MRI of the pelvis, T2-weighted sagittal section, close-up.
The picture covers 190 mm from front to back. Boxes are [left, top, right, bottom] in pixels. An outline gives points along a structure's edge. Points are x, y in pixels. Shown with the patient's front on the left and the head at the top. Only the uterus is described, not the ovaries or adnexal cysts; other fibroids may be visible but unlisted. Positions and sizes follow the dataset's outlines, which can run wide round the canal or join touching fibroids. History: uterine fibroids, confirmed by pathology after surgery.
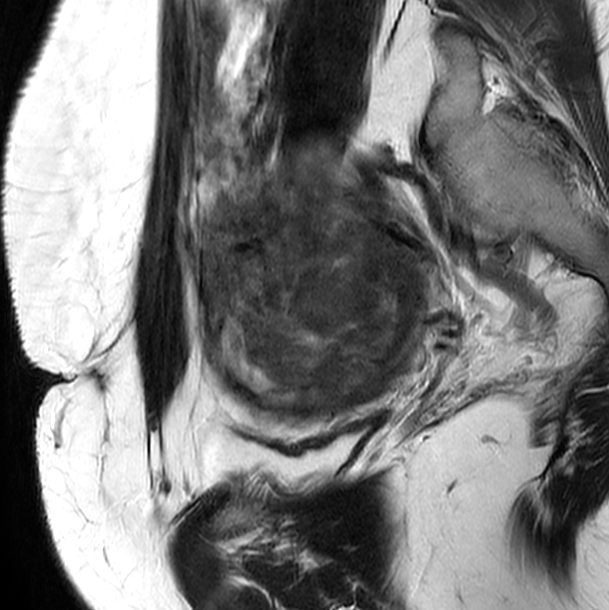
This image runs through the lateral part of the uterus. A fibroid measures 6.7 x 5.7 cm. It is about isointense to the myometrium on T2.
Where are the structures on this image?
The whole uterus occupies outline 326,137 392,173 420,212 436,267 433,338 423,361 369,404 317,419 262,417 219,384 207,363 191,283 192,238 200,216 242,175 285,148.
Fibroid: outline 301,216 359,223 392,240 413,263 420,310 409,340 360,385 324,399 280,402 225,363 219,336 264,241.